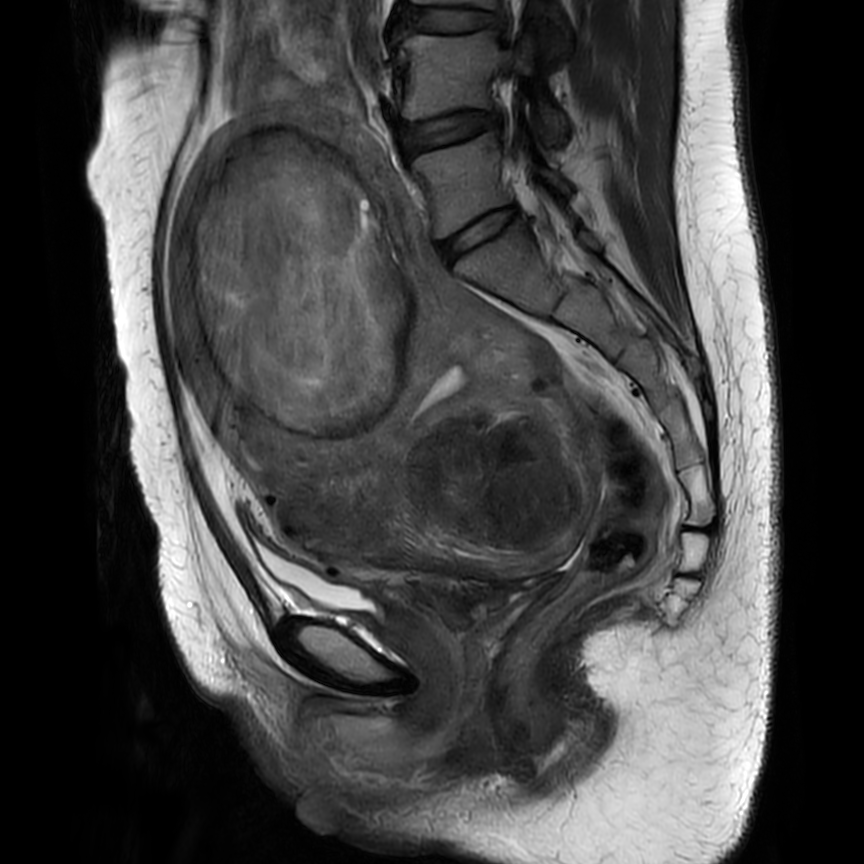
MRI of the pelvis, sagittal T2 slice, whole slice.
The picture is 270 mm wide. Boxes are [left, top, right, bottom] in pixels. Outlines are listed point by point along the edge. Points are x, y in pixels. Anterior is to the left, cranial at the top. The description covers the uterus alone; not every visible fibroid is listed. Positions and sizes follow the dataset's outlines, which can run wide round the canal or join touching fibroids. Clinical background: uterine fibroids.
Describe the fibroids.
Two fibroids are recorded on this image. Fibroid 1 at (306, 312): 9.9 x 6.7 cm, intramural. Fibroid 2 at (500, 480): 5.8 x 4.5 cm, in the posterior uterine body, T2 hypointense to the myometrium. The distance from fibroid 1 to the endometrium is 6 mm.
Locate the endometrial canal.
Outline 457,366 467,376 466,382 454,392 432,403 410,423 417,408 434,385.
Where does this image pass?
The slice passes through the body of the uterus and its endometrium.